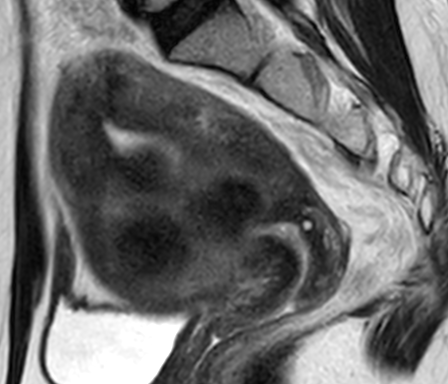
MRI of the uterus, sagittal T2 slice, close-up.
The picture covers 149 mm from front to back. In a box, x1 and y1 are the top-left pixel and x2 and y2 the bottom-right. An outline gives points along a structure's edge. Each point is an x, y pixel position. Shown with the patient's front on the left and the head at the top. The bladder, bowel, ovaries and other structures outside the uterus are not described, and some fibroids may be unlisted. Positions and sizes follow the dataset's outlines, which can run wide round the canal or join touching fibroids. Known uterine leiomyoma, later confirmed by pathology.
The slice passes through the endometrial and endocervical canals. Anteverted uterus. Size of the uterus in this plane: 118 x 76 mm, myomas included. This slice shows at least three myomas. Myoma 1 at (155, 248): 29 x 23 mm, intramural, in the anterior body. Myoma 2 at (223, 215): 27 x 24 mm. Myoma 3 at (141, 170): 19 x 16 mm, in the anterior uterine body. All are T2 hypointense to the myometrium. A 3 mm nabothian cyst is seen.